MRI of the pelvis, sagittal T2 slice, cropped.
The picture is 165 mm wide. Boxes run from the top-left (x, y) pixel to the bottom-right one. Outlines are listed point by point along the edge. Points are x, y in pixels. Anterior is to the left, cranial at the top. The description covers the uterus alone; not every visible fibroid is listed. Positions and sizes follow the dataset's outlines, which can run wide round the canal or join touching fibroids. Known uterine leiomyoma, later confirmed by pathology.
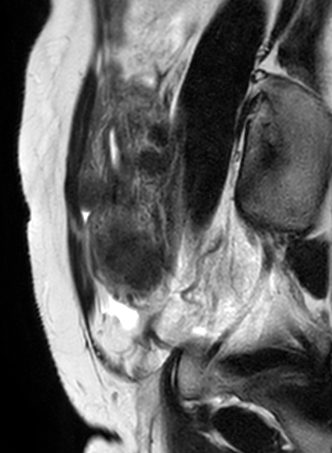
This image runs through the endometrial canal. At least four leiomyomas are seen. Leiomyoma 1 at (137, 256): 3.0 x 2.8 cm. Leiomyoma 2 at (151, 160): 1.5 x 1.3 cm, intramural, in the posterior body. Leiomyoma 3 at (92, 190): 1.5 x 1.2 cm, intramural/subserosal. Leiomyoma 4 at (157, 134): 1.2 x 1.0 cm, intramural, high in the posterior body, near the fundus. All are T2 hypointense to the myometrium. Leiomyoma 1 is larger on neighboring slices. The endometrium is about 3 mm thick on this image.